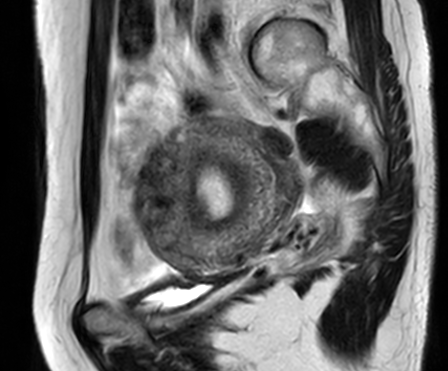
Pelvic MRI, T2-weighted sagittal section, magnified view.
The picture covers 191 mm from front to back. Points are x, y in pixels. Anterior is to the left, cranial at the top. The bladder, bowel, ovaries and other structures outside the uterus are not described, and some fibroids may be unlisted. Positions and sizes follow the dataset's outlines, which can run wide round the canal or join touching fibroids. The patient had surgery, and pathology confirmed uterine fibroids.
Level: through the endometrial canal. At least three fibroids are seen. Fibroid 1 at (277, 140): 15 x 11 mm, intramural/subserosal, in the posterior body just above the isthmus, T2 hypointense to the myometrium. Fibroid 2 at (156, 208): 15 x 12 mm, intramural, at the anterior fundus. Fibroid 3 at (158, 167): 16 x 10 mm, intramural/subserosal, at the anterior fundus.